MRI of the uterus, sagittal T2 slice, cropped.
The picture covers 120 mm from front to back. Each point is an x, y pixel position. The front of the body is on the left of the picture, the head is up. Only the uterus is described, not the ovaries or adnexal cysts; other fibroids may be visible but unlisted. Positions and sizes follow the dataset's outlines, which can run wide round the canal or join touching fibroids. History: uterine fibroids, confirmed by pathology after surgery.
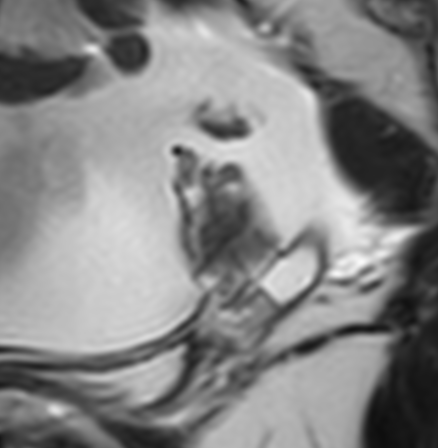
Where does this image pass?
The plane lies through a fibroid, away from the endometrium.
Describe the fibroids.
There is a 2.2 x 1.9 cm fibroid at (224, 233). This slice cuts it off-center.
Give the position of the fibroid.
(224, 233).